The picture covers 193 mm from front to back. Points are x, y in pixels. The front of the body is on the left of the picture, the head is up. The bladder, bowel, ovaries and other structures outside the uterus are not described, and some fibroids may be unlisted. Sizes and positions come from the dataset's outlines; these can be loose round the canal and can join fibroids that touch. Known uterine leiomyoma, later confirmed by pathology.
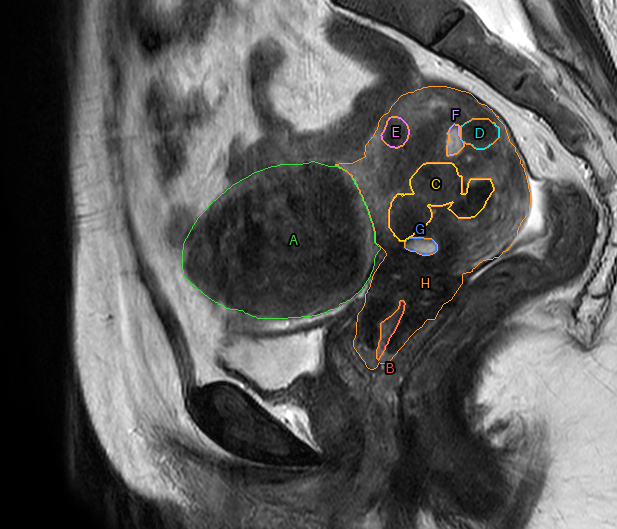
MRI of the uterus, sagittal T2-weighted image, with lettered outlines.
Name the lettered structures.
A: fibroid 1
B: endocervical canal
C: fibroid 2
D: fibroid 3
E: fibroid 4
F: endometrium
G: canal at the isthmus
H: myometrium and cervical stroma
This image runs through the endocervical canal and the edge of the endometrial canal. This slice shows at least four fibroids. Fibroid 1 at (294, 240): 6.3 x 4.9 cm, subserosal. Fibroid 2 at (436, 184): 3.5 x 2.2 cm, T2 hypointense to the myometrium. Fibroid 3 at (480, 133): 1.2 x 1.0 cm, intramural, at the posterior fundus, T2 hypointense to the myometrium. Fibroid 4 at (396, 132): 10 x 9 mm, in the anterior body just below the fundus, T2 isointense to the myometrium.